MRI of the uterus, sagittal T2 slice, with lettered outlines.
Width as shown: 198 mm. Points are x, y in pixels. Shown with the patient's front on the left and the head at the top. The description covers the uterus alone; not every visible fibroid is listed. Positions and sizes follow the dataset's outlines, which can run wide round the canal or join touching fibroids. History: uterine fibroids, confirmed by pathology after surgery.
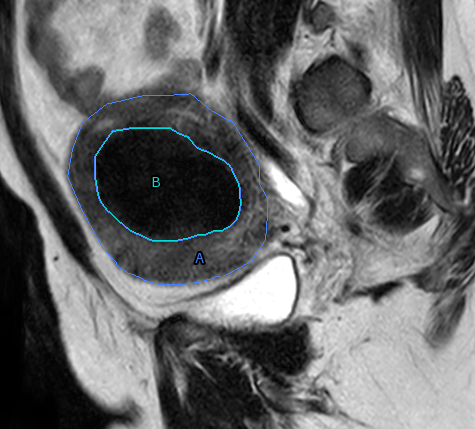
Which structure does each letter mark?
A: myometrium
B: myoma
The slice passes through the lateral part of the uterus. There is a 65 x 46 mm myoma. On T2 it is hypointense relative to the myometrium.